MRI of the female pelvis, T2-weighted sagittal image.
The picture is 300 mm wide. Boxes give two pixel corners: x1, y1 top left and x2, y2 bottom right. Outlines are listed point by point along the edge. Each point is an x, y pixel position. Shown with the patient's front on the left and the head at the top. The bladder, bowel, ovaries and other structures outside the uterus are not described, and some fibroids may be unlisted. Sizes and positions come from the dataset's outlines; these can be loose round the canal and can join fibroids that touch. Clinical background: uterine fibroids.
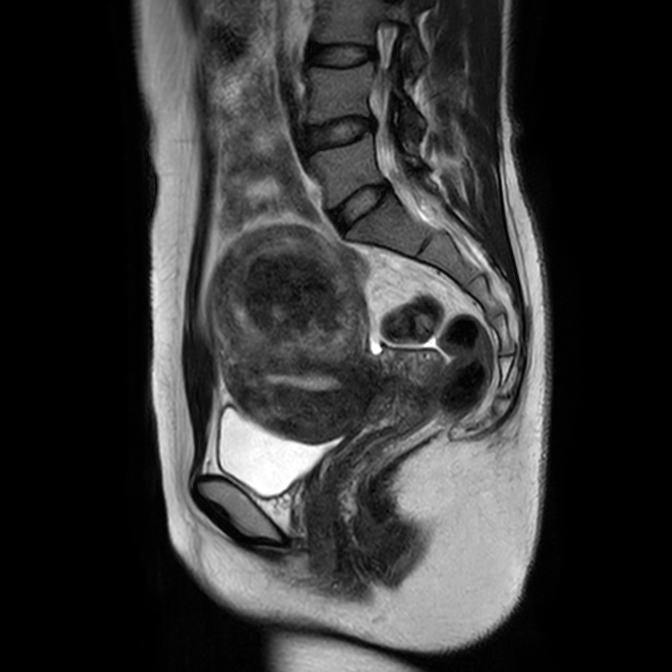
The plane lies through the endometrial canal. A myoma in the posterior body and fundus measures 58 x 50 mm. It has heterogeneous T2 signal. Endometrial thickness is about 6 mm here.
The whole uterus lies at outline 263,224 316,228 339,248 364,297 366,347 371,352 421,351 433,358 442,383 417,423 365,436 290,437 253,422 234,401 208,338 208,280 228,241.
Endometrium: outline 269,376 291,376 298,378 330,377 340,379 340,386 336,389 336,392 307,393 288,385 271,385 267,380.
Myoma: outline 271,242 316,244 335,261 352,301 354,322 346,341 294,346 240,325 233,306 235,277 255,249.